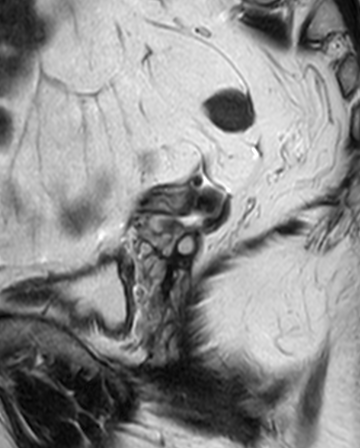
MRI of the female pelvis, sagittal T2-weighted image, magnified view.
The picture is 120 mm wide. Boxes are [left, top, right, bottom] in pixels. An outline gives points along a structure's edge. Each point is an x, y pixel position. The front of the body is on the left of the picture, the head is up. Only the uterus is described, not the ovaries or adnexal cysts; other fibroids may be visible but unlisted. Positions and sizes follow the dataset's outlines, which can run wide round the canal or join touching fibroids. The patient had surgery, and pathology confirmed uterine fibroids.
The slice passes through a fibroid, away from the endometrium. A leiomyoma measures 7 x 6 mm.
The leiomyoma is seen at box [198, 193, 214, 210].